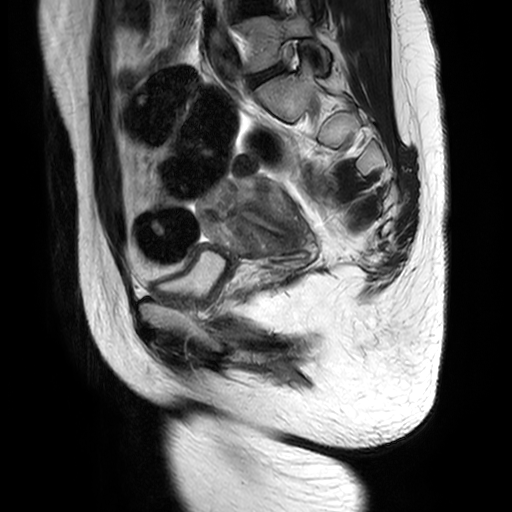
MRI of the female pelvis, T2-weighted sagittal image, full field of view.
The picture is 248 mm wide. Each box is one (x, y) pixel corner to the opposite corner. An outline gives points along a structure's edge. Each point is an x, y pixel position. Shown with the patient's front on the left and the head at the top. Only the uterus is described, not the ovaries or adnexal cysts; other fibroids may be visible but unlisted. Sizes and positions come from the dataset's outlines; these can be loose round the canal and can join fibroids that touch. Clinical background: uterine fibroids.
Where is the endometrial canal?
Outline 244,210 255,214 286,234 279,234 270,231 252,222 242,215.
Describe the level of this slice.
This image runs through the body of the uterus and its endometrium.
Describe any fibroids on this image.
This slice shows at least two myomas. Myoma 1 at (245, 165): 15 x 13 mm, subserosal, off the fundus, T2 hypointense to the myometrium. Myoma 2 at (211, 215): 10 x 6 mm, intramural, at the anterior fundus. Myoma 1 is mostly exophytic.